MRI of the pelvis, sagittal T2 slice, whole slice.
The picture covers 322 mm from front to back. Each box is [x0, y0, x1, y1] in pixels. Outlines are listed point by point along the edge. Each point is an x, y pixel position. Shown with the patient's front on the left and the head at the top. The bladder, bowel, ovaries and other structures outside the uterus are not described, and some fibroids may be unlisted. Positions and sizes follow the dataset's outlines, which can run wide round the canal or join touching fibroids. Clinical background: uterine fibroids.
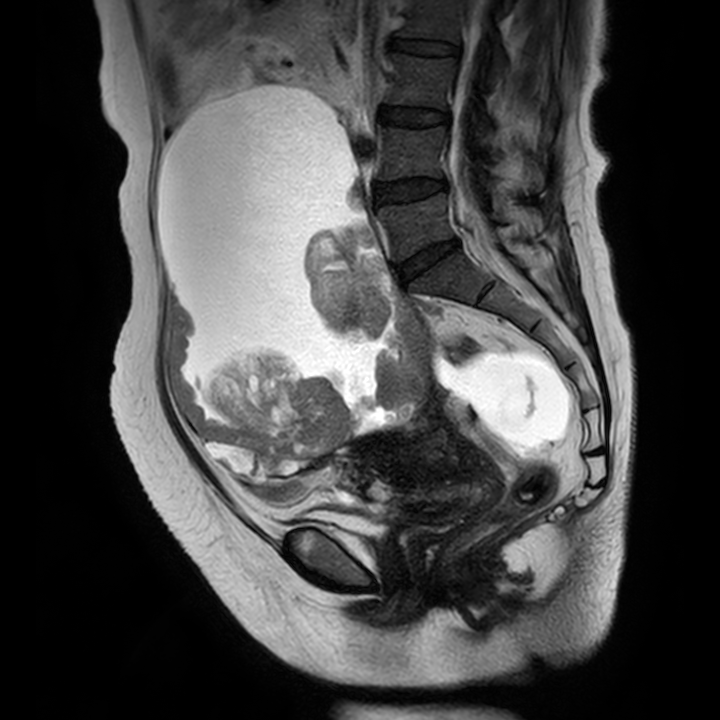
This image runs through the isthmus, with most of the endometrium out of plane. A subserosal leiomyoma measures 64 x 33 mm. More than half of it projects beyond the myometrium. It is larger on neighboring slices.
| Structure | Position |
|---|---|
| uterus with any fibroids | outline 428,423 449,423 501,471 501,478 491,485 496,493 492,504 439,525 409,521 390,510 400,492 362,469 361,457 389,436 |
| canal at the isthmus | box [423, 508, 435, 511] |
| leiomyoma | outline 428,423 452,425 485,452 501,471 501,478 497,482 465,480 420,490 400,490 361,468 361,457 366,450 391,435 |